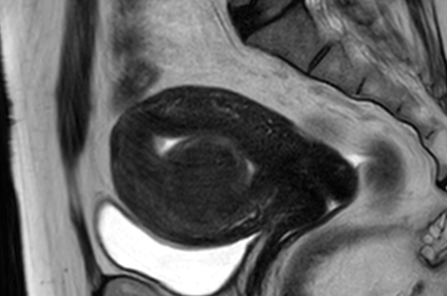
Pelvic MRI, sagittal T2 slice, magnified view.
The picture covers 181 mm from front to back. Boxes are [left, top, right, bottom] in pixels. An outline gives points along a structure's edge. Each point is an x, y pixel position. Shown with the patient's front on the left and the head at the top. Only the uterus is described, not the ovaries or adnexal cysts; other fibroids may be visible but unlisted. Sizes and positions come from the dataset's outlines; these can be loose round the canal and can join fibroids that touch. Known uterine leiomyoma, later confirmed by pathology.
Findings: This image runs along the endocervical canal and up the endometrial canal. The uterus is anteverted. Size of the uterus in this plane: 102 x 66 mm, leiomyomas included. There is a 40 x 39 mm submucosal leiomyoma. It borders the endometrium but lies partly within the myometrium. It is about isointense to the myometrium on T2.
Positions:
- Uterus with any fibroids: outline 177,86 218,87 270,107 352,164 357,177 352,195 312,223 277,220 210,247 188,247 157,236 118,196 111,133 131,107
- Endometrial canal: outline 173,134 199,134 180,139 158,155 152,144 153,136
- Endocervical canal: box [325, 193, 338, 209]
- Endometrium: outline 243,152 256,167 252,180 252,174 249,172 248,163
- Leiomyoma: outline 195,135 228,139 242,151 250,174 248,193 232,214 206,227 190,226 169,207 160,176 158,156
Impression: Submucosal uterine leiomyoma, 40 x 39 mm in this plane.